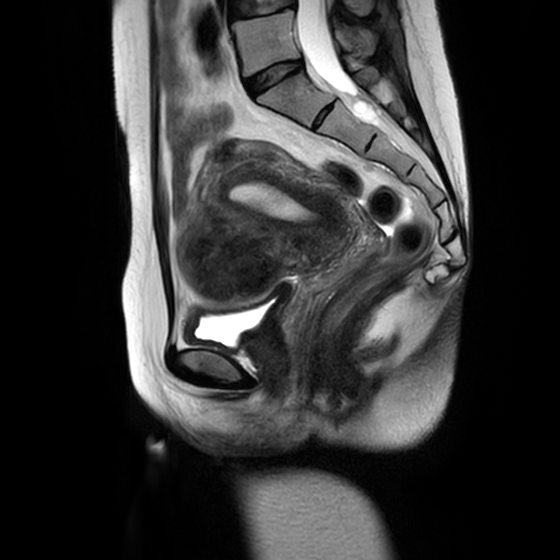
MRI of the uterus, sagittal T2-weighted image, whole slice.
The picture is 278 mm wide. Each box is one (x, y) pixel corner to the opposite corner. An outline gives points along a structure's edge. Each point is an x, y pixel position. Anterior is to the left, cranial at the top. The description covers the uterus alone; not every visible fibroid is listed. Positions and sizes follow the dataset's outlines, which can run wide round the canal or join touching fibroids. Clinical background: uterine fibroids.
This image runs through the endometrial canal. This slice shows at least three fibroids. Fibroid 1: 52 x 38 mm, in the anterior body, T2 hypointense to the myometrium. Fibroid 2: 24 x 18 mm, intramural, in the anterior isthmus. Fibroid 3: 18 x 10 mm, intramural/subserosal, at the posterior fundus. The endometrium is about 12 mm thick on this image.
The whole uterus is seen at outline 229,139 274,144 305,167 331,176 377,231 379,244 350,270 318,287 300,288 299,280 289,276 249,297 213,299 194,290 175,259 178,231 208,149.
Endometrial canal: outline 256,183 269,185 319,216 313,220 292,222 263,213 243,201 230,197 232,190 236,187.
Fibroid 1 is seen at outline 211,223 231,226 272,252 276,274 268,288 254,296 213,299 187,283 175,259 176,244 187,229.
Fibroid 2 lies at outline 311,230 324,232 330,238 331,252 328,256 322,261 317,262 293,262 288,260 285,252 290,238 299,233.
Fibroid 3 lies at outline 229,139 237,139 240,142 241,145 237,153 229,158 212,160 207,154 208,149 211,146.